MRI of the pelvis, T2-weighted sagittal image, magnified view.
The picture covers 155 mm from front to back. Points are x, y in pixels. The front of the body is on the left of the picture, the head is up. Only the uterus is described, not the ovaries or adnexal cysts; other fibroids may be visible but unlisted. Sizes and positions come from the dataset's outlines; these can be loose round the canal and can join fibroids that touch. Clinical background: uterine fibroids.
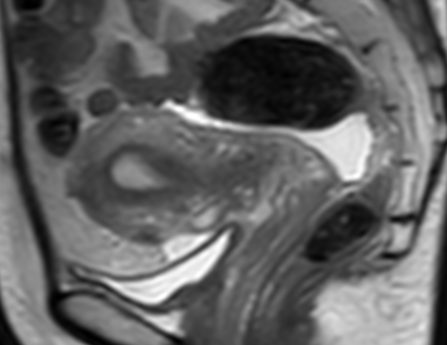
The slice passes through the endometrial canal. A 1.1 x 0.6 cm leiomyoma is seen in the anterior body.
[{"name": "myometrium", "at": "(215, 172)"}, {"name": "endometrial canal", "at": "(131, 170)"}, {"name": "leiomyoma", "at": "(146, 237)"}]